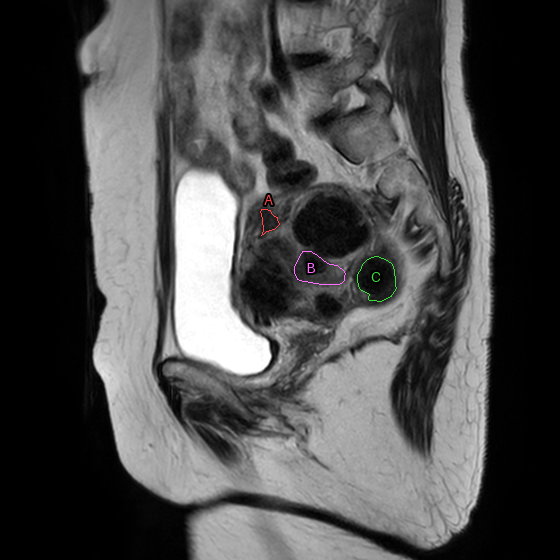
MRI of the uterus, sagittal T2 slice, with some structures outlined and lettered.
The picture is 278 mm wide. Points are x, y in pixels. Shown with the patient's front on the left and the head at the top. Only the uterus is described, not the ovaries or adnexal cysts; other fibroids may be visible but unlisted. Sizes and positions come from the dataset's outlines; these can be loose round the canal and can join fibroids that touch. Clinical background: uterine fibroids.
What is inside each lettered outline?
A: myoma 6
B: myoma 4
C: myoma 3
The plane lies through the lateral part of the uterus, away from the endometrium. At least six myomas are seen. Myoma 1 at (333, 226): 39 x 31 mm, intramural. Myoma 2 at (267, 288): 45 x 27 mm. Myoma 3 at (376, 277): 23 x 20 mm. Myoma 4 at (311, 268): 26 x 16 mm. Myoma 5 at (328, 307): 15 x 12 mm, intramural. Myoma 6 at (270, 222): 14 x 11 mm. All are hypointense to the myometrium on T2.